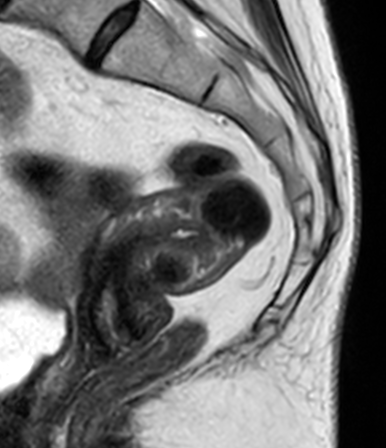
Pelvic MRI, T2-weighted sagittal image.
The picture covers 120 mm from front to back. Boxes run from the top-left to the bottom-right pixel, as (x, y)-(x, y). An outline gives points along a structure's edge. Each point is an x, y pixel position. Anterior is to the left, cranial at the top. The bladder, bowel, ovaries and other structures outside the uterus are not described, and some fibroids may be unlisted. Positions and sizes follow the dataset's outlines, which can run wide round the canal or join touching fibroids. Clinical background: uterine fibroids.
Level: through the endocervical canal and the edge of the endometrial canal. At least two fibroids are seen. Fibroid 1 at (235, 211): 23 x 21 mm, intramural/subserosal, in the fundus, T2 hypointense to the myometrium. Fibroid 2 at (174, 265): 13 x 11 mm, intramural, in the posterior body.